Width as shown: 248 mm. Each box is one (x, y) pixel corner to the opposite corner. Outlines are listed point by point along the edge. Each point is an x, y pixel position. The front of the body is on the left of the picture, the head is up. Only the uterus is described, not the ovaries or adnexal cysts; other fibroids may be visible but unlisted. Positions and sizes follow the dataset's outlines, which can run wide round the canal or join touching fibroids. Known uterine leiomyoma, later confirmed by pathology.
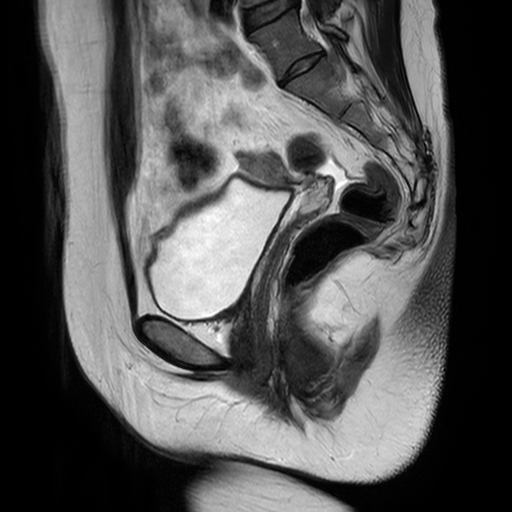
Pelvic MRI, sagittal T2-weighted image, full field of view.
The slice passes through the lateral part of the uterus, away from the endometrium.
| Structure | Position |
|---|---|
| uterus with any fibroids | outline 237,151 248,151 253,153 273,152 280,154 285,167 294,178 294,181 272,183 252,174 239,165 236,159 |